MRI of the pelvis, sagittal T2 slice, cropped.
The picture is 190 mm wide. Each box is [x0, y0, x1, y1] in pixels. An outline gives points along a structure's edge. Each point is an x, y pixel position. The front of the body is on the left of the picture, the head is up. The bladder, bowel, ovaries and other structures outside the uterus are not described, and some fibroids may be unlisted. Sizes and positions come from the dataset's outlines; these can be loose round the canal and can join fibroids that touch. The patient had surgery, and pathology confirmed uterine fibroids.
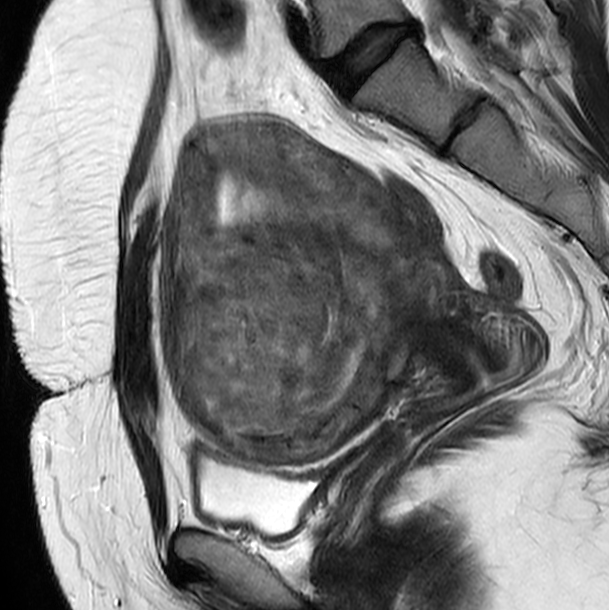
This image runs through the endometrial and endocervical canals. In this plane the uterus measures 126 x 99 mm, fibroids included. There is a 67 x 60 mm fibroid in the anterior uterine body. This slice cuts it off-center. The endometrium is about 8 mm thick on this image.
The whole uterus lies at box [160, 115, 521, 466].
Endometrial canal: outline 226,173 229,178 246,188 336,207 360,216 376,225 389,241 389,245 381,247 349,228 288,213 268,213 234,221 222,221 219,189.
The canal at the isthmus lies at box [388, 348, 406, 381].
The endocervical canal lies at outline 473,352 487,370 487,379 484,383 481,381 480,374 472,361 471,355.
The fibroid lies at box [179, 242, 373, 439].